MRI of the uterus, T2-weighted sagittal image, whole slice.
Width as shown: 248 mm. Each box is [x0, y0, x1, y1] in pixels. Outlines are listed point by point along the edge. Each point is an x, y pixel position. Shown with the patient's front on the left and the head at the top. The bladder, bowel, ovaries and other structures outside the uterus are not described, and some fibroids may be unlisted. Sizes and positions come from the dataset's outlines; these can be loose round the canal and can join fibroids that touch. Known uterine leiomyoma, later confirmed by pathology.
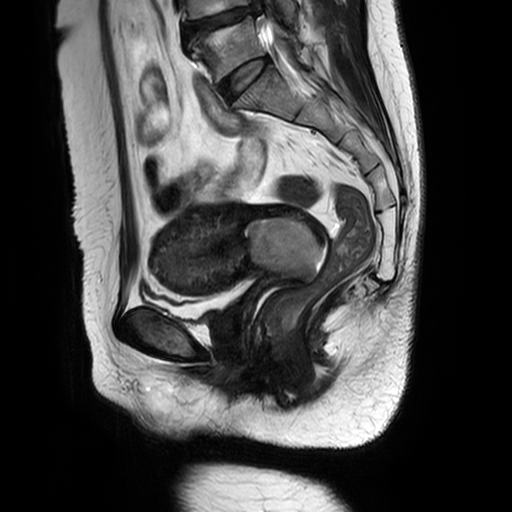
Level: through the uterine canal. A 4.0 x 3.1 cm myoma is seen. It is of intermediate signal on T2.
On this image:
- Whole uterus: outline 230,201 286,204 316,218 324,243 314,277 306,281 300,275 261,273 197,295 163,286 149,269 153,235 196,206
- Uterine canal: outline 263,220 266,220 266,221 260,223 254,223 250,225 246,232 246,234 248,236 245,235 245,230 247,226 251,222 253,221 262,221
- Myoma: outline 276,218 303,221 322,247 322,255 316,262 316,272 311,280 306,281 300,275 289,276 254,262 252,240 247,232 254,224